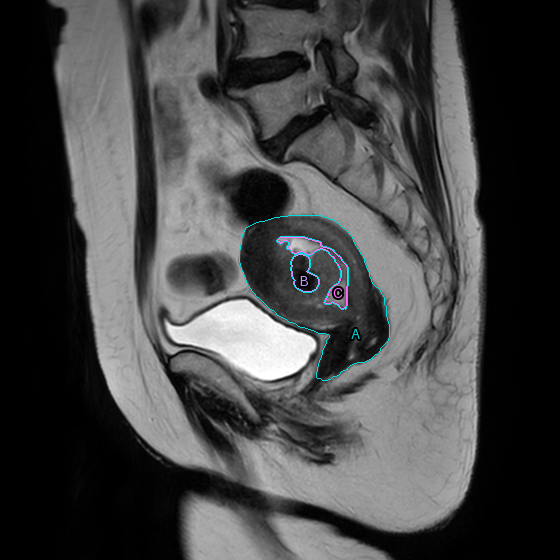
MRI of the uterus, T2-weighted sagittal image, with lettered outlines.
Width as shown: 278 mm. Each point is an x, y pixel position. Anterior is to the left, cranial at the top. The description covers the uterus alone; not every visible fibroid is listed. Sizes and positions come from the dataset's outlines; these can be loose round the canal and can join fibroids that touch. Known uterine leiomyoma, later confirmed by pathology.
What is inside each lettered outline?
A: myometrium
B: myoma
C: uterine canal
The slice passes through the uterine canal. A 20 x 13 mm myoma is seen at (304, 281). On T2 it is hypointense relative to the myometrium.